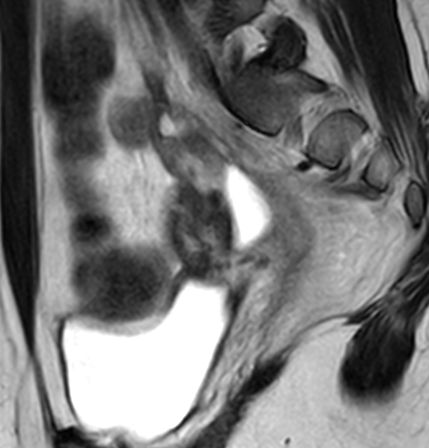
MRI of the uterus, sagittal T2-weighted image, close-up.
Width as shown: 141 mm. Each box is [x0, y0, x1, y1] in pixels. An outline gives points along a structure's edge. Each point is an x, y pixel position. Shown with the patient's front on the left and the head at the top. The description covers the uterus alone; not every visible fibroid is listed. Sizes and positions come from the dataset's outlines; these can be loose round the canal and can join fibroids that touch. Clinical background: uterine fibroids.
The slice passes through the lateral part of the uterus, away from the endometrium.
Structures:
- Uterus: box [168, 182, 232, 269]